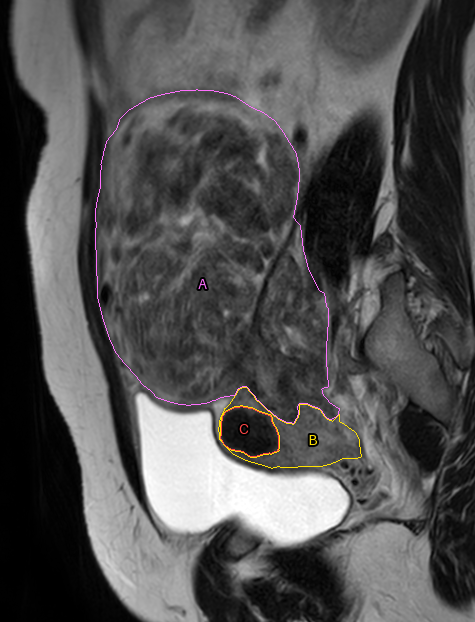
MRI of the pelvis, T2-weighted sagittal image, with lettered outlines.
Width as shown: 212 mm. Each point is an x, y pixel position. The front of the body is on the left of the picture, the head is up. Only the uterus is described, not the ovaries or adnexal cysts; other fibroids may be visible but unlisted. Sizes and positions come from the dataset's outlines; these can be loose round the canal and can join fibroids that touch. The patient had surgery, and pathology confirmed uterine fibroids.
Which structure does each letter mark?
A: leiomyoma 1
B: myometrium
C: leiomyoma 2
This image runs through the lateral part of the uterus. At least two leiomyomas are seen. Leiomyoma 1 at (203, 284): 16.6 x 11.7 cm, subserosal. Leiomyoma 2 at (244, 429): 3.0 x 2.2 cm, intramural/subserosal, T2 hypointense to the myometrium. Leiomyoma 1 is mostly exophytic.